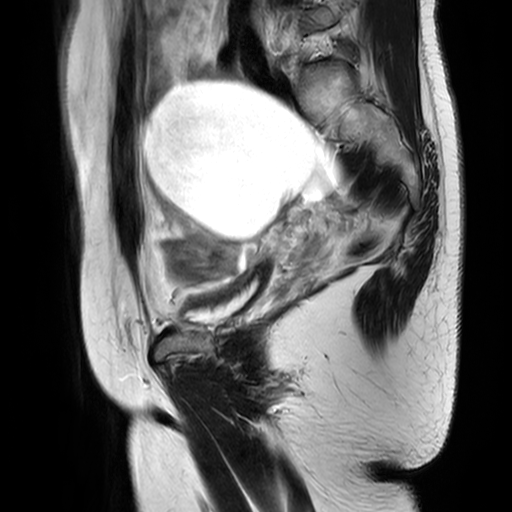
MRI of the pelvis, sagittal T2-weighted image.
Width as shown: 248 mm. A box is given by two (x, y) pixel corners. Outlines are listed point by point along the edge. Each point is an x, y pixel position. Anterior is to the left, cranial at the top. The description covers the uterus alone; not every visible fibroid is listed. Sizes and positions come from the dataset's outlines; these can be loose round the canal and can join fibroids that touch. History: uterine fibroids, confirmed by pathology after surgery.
The plane lies through the lateral part of the uterus.
The whole uterus is seen at box (161, 237)-(238, 286).